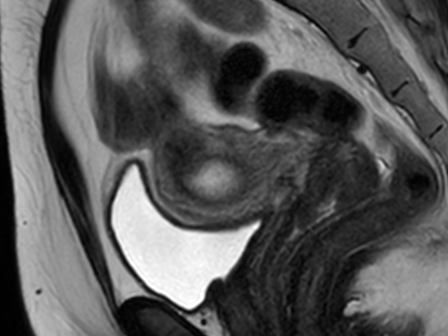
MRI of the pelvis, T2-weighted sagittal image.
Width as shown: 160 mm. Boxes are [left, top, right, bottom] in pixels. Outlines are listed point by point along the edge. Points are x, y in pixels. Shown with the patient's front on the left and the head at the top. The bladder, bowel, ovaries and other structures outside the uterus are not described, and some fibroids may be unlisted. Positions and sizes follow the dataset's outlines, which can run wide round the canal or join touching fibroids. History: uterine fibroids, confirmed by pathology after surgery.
The plane lies along the endocervical canal and up the endometrial canal. The uterus lies anteverted. In this plane the uterus measures 8.1 x 4.0 cm, myomas included. There is a 1.8 x 1.6 cm submucosal myoma in the posterior fundus at (186, 149). On T2 it is hypointense relative to the myometrium.